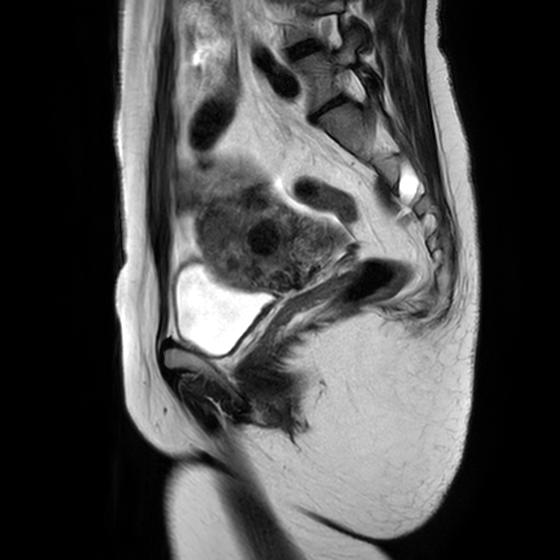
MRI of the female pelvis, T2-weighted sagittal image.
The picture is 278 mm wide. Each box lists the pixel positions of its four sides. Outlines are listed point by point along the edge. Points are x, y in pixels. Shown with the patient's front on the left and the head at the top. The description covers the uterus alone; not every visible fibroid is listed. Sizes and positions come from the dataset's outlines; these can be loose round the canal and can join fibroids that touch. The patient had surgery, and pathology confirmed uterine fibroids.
This image runs through the lateral part of the uterus, away from the endometrium. At least three fibroids are seen. Fibroid 1: 3.9 x 2.2 cm, intermediate T2 signal. Fibroid 2: 2.0 x 1.5 cm, intramural, reaching the serosa. Fibroid 3: 1.9 x 1.6 cm, intramural, T2 hypointense to the myometrium.
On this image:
- Whole uterus: outline (236, 154) (268, 175) (276, 197) (287, 207) (327, 224) (332, 245) (328, 263) (306, 286) (295, 291) (243, 290) (223, 287) (205, 271) (194, 235) (198, 179) (202, 169) (214, 161)
- Fibroid 1: outline (236, 154) (259, 166) (268, 175) (270, 184) (196, 206) (196, 187) (202, 169) (214, 161)
- Fibroid 2: outline (306, 233) (324, 233) (331, 242) (329, 251) (319, 260) (302, 260) (293, 249) (294, 240)
- Fibroid 3: outline (265, 219) (270, 219) (274, 223) (279, 238) (279, 243) (271, 255) (254, 253) (248, 245) (250, 231)